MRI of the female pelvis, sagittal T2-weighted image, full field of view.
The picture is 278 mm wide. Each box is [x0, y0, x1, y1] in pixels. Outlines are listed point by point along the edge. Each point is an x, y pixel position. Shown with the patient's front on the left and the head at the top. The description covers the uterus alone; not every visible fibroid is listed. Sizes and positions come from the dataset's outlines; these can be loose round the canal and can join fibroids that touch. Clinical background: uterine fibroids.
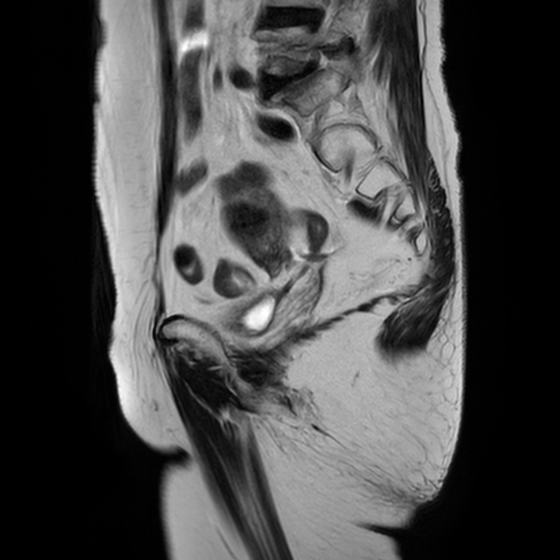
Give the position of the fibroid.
Box [227, 203, 267, 237].
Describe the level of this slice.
This image runs through the lateral part of the uterus.
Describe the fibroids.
There is a 2.1 x 1.7 cm fibroid at (247, 220). This slice cuts it off-center. On T2 it is hypointense relative to the myometrium.